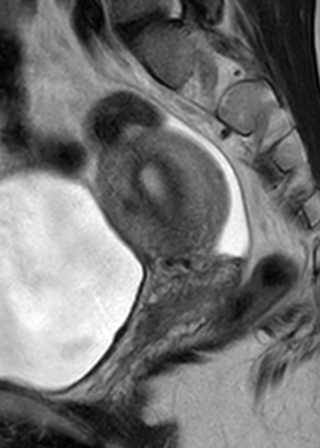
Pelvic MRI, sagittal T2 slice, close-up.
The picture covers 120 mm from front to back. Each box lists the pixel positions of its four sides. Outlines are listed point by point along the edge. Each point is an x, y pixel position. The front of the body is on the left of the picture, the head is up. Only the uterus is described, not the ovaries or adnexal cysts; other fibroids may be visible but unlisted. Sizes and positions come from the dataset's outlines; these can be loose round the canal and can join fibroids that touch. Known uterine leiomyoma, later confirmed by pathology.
This image runs through the endometrial canal. There is a 6 x 3 mm intramural fibroid in the anterior body. The distance from it to the endometrium is 6 mm.
[{"name": "uterus", "at": "box left=98, top=126, right=230, bottom=257"}, {"name": "endometrial canal", "at": "box left=141, top=166, right=162, bottom=203"}, {"name": "fibroid", "at": "box left=124, top=202, right=137, bottom=211"}]